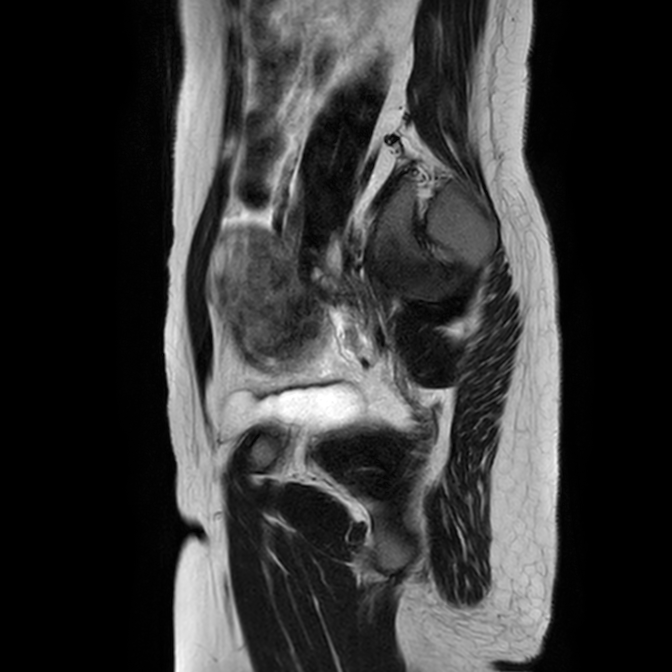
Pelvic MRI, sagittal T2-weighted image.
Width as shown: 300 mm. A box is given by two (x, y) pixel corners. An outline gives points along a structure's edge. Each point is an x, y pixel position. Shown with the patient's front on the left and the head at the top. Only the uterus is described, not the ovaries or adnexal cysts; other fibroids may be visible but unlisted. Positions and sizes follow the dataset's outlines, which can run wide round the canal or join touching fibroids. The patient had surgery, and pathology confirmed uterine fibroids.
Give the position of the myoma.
Box (214, 236)-(321, 360).
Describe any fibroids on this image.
A myoma measures 6.2 x 3.6 cm. It is larger on neighboring slices.
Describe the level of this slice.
The plane lies through the lateral part of the uterus, away from the endometrium.